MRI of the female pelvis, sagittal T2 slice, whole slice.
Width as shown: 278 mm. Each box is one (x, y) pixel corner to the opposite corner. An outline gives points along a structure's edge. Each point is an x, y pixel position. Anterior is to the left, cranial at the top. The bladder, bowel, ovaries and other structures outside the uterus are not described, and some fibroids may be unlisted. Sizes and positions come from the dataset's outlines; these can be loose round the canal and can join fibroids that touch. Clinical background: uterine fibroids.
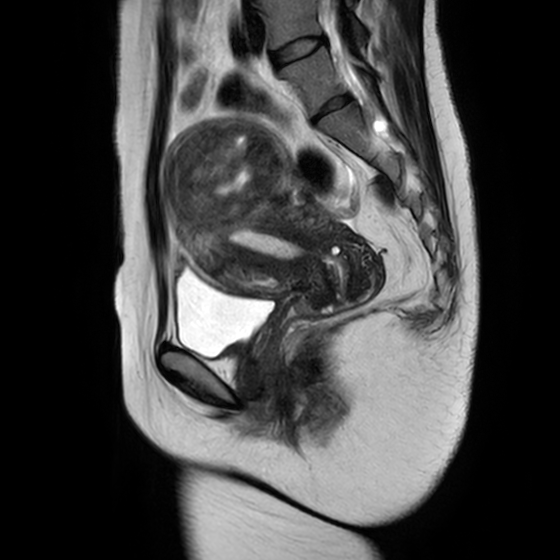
The plane lies through the endometrial and endocervical canals. The uterus is anteverted. There is a 6.2 x 5.1 cm myoma in the posterior body and fundus. It is T2 isointense to the myometrium. Endometrial thickness is about 9 mm here. There is a nabothian cyst of 5 mm.